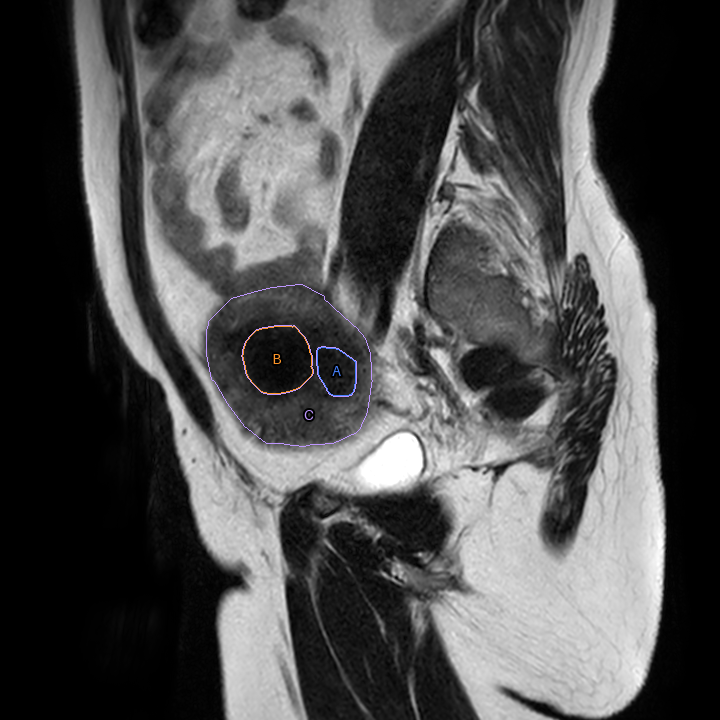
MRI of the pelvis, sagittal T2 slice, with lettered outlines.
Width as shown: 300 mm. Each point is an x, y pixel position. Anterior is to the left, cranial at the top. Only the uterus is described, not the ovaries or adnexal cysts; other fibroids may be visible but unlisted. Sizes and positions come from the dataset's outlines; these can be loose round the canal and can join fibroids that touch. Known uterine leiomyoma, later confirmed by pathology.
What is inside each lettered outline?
A: fibroid 2
B: fibroid 1
C: myometrium
This image runs through the lateral part of the uterus. Two fibroids are recorded on this image. Fibroid 1 at (277, 359): 31 x 31 mm. Fibroid 2 at (337, 371): 24 x 17 mm, intramural. Both are T2 hypointense to the myometrium.